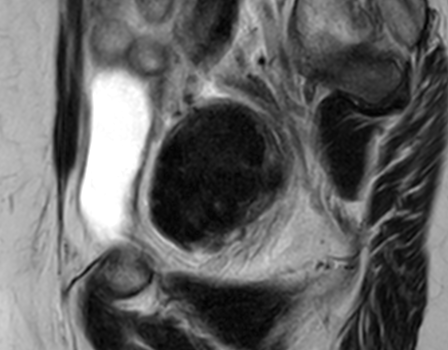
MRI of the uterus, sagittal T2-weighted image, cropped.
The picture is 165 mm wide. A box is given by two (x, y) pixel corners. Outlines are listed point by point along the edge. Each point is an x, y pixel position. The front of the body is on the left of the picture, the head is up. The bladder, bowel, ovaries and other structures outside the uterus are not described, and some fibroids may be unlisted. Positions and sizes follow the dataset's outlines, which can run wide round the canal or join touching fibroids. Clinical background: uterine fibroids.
Findings: This image runs through a fibroid, away from the endometrium. A 60 x 48 mm myoma is seen. It is hypointense to the myometrium on T2.
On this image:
- Myoma: outline (223, 102) (243, 105) (279, 125) (294, 153) (290, 181) (234, 245) (212, 253) (185, 250) (153, 223) (152, 168) (177, 122)
Impression: Uterine myoma, 60 x 48 mm in this plane.